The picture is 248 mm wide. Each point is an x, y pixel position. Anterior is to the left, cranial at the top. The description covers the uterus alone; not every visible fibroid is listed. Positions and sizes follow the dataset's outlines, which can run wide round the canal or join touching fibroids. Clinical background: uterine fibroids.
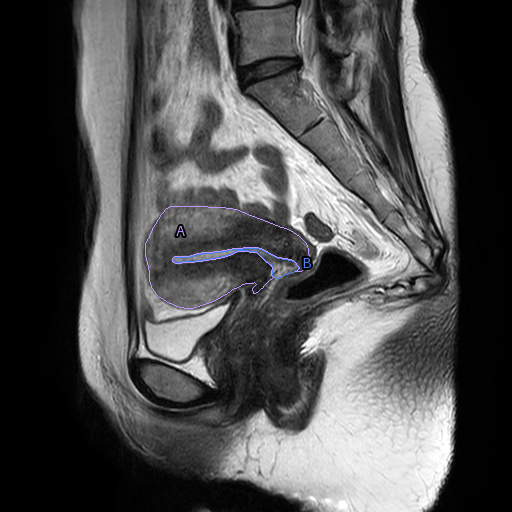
MRI of the uterus, sagittal T2-weighted image, with some structures outlined and lettered.
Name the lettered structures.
A: myometrium and cervical stroma
B: endometrial and endocervical canal
The slice passes through the endometrial and endocervical canals. The uterus lies anteverted.